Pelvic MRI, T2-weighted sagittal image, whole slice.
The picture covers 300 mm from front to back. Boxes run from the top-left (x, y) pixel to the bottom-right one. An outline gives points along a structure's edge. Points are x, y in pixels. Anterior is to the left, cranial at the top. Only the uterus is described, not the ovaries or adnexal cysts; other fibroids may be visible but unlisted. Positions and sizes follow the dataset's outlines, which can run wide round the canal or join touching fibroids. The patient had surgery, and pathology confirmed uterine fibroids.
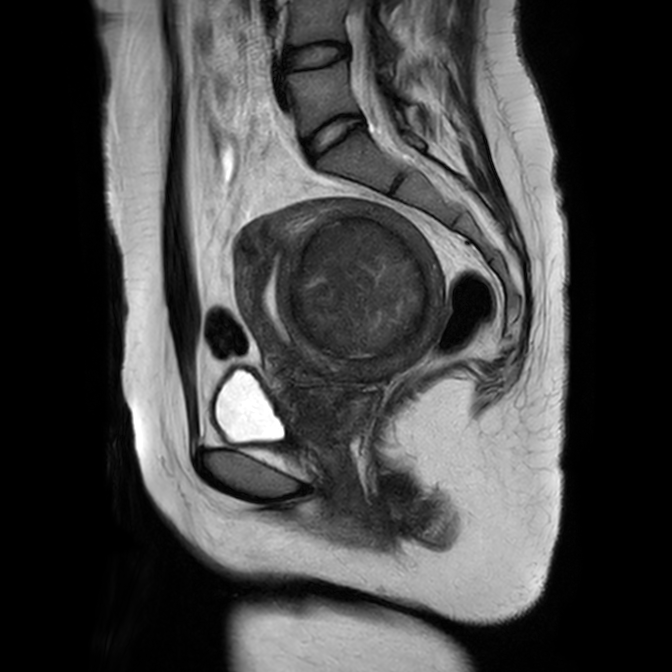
Level: through the body of the uterus and its endometrium. Two myomas are recorded on this image. Myoma 1 at (356, 290): 6.7 x 6.0 cm, intramural, in the posterior uterine body, T2 isointense to the myometrium. Myoma 2 at (244, 249): 1.7 x 1.2 cm, intramural/subserosal, at the anterior fundus. Myoma 1 lies 6 mm from the endometrium. Endometrial thickness is about 5 mm here.